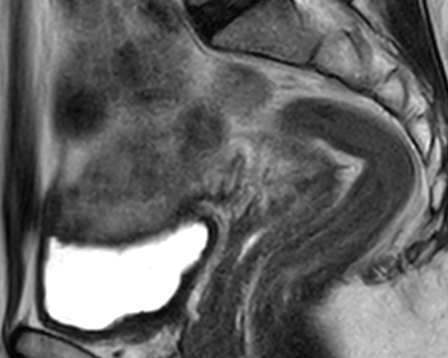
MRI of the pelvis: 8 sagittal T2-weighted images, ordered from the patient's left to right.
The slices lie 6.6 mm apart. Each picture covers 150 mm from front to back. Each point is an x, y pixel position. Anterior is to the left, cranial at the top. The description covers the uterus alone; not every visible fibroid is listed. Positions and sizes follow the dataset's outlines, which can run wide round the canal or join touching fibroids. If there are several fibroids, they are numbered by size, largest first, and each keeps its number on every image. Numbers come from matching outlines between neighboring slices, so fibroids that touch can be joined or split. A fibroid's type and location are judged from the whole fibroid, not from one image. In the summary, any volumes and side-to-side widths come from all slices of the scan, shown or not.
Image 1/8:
This image runs through the left lateral part of the uterus. Points: myometrium (140, 182).
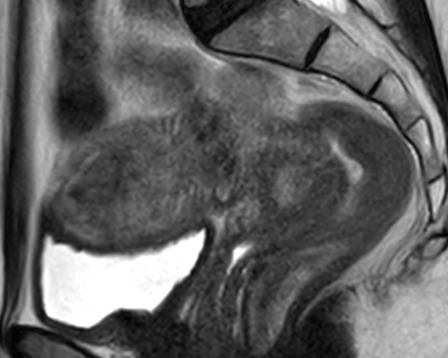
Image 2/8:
The plane lies through the endocervical canal, with the endometrium out of plane. Points: myometrium (147, 178), endocervical canal (291, 184).
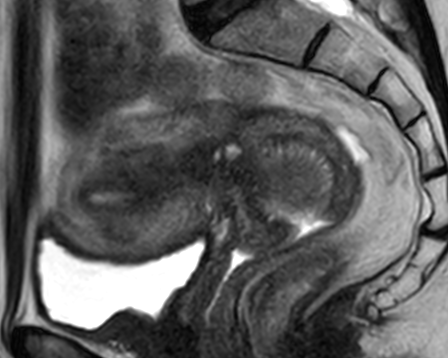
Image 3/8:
This image runs through the endometrial and endocervical canals. There is a 25 x 21 mm fibroid. This slice cuts it off-center. It is T2 isointense to the myometrium. Points: myometrium (166, 160), endocervical canal (310, 219), endometrial canal (112, 199), endometrium (part 1) (232, 150), endometrium (part 2) (218, 152), fibroid (295, 182).
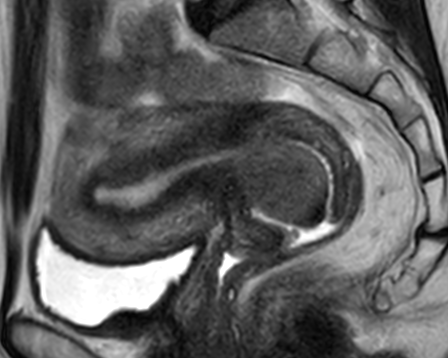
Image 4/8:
This image runs through the endometrial and endocervical canals. A fibroid measures 36 x 27 mm. Points: myometrium (102, 146), endometrium (136, 195), endocervical canal (291, 232), fibroid (287, 183).
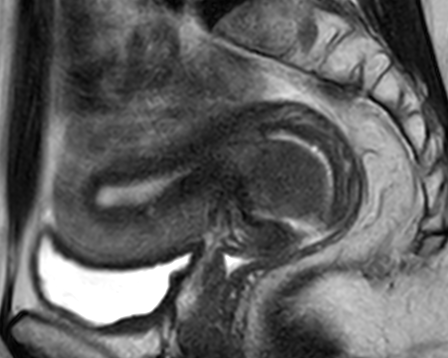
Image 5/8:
The slice passes along the endocervical canal and up the endometrial canal. Size of the uterus in this plane: 103 x 60 mm, fibroids included. There is a 43 x 27 mm fibroid. It is about isointense to the myometrium on T2. Points: myometrium (211, 204), endocervical canal (303, 228), endometrium (140, 192), fibroid (286, 179).
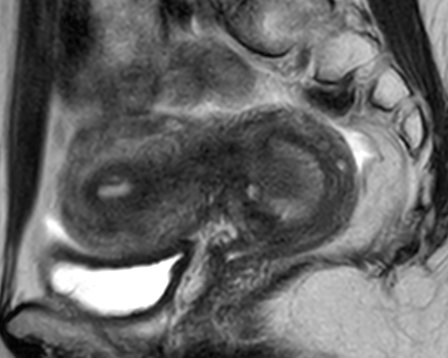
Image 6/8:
The plane lies along the endocervical canal and up the endometrial canal. There is a 24 x 18 mm fibroid. It is about isointense to the myometrium on T2. Points: myometrium (184, 170), endocervical canal (291, 211), endometrium (114, 187), fibroid (275, 178).
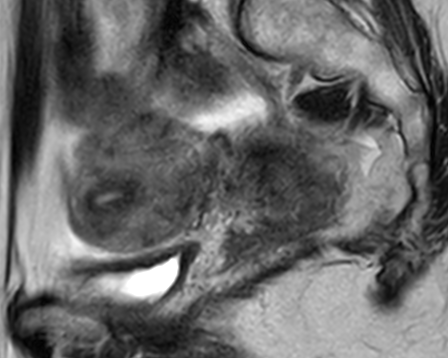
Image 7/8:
Level: through the edge of the endometrial canal. Points: myometrium (276, 183), endometrium (108, 196).
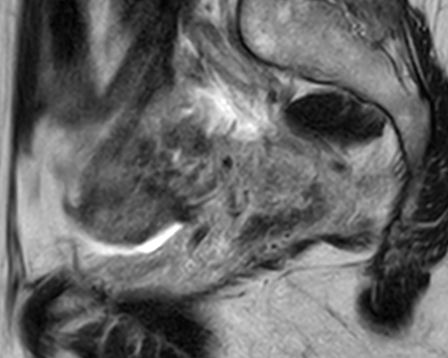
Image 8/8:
Level: through the right lateral part of the uterus, away from the endometrium. Points: myometrium (151, 172).
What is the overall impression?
The uterus is anteverted. Uterine size with any fibroids: about 103 x 60 x 53 mm, 180 mL. One fibroid is recorded. The fibroid (image 5): 43 x 27 x 26 mm, T2 isointense to the myometrium.